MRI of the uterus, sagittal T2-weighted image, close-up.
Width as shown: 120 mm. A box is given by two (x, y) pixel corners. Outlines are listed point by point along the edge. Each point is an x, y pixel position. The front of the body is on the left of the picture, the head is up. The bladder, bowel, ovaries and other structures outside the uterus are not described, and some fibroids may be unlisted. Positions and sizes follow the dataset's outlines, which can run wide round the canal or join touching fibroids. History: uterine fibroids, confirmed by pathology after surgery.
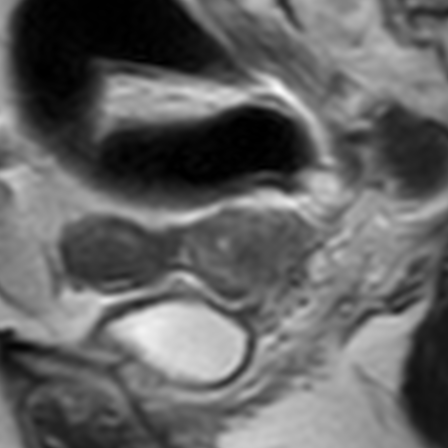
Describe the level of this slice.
The slice passes through the uterine canal.
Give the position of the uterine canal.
Box (220, 237)-(227, 250).